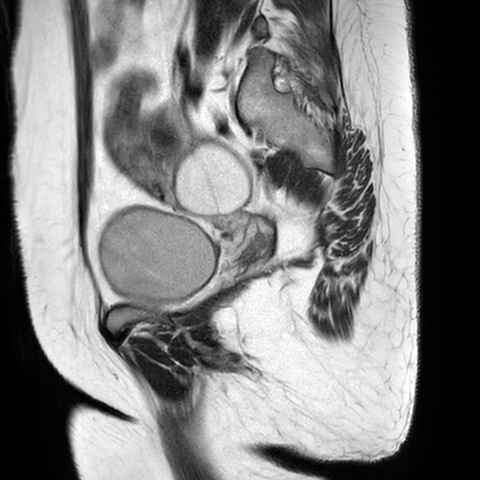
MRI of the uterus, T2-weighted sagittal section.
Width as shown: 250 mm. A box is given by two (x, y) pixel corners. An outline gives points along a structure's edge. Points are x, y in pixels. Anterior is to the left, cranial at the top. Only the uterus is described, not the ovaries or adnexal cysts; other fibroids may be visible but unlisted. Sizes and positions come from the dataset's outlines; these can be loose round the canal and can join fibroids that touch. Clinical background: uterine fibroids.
The plane lies through the lateral part of the uterus, away from the endometrium. An intramural leiomyoma measures 14 x 11 mm. It is hypointense to the myometrium on T2.
[{"name": "uterus", "at": "outline (173, 97) (188, 118) (193, 146) (177, 162) (173, 173) (176, 200) (188, 210) (203, 215) (225, 214) (242, 209) (263, 217) (273, 225) (276, 232) (271, 256) (234, 265) (221, 272) (221, 232) (203, 219) (153, 196) (118, 168) (107, 153) (104, 139) (106, 118) (131, 117)"}, {"name": "leiomyoma", "at": "box (152, 127)-(177, 146)"}]